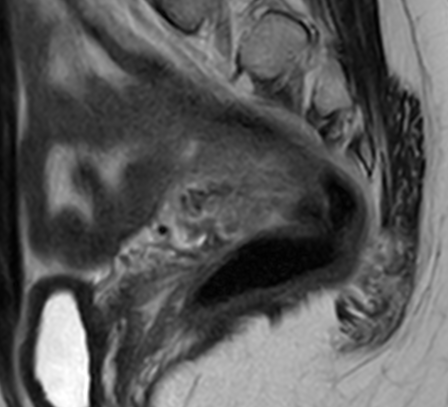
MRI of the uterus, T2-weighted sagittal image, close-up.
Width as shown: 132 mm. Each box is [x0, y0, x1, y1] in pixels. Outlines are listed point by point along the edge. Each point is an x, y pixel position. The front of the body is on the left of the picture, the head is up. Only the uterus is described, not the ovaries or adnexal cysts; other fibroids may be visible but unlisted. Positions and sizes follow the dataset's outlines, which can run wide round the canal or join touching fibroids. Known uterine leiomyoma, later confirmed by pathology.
The plane lies through the lateral part of the uterus, away from the endometrium.
Uterus with any fibroids: box [162, 135, 309, 238].